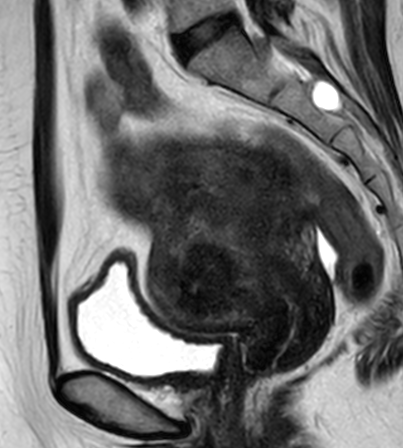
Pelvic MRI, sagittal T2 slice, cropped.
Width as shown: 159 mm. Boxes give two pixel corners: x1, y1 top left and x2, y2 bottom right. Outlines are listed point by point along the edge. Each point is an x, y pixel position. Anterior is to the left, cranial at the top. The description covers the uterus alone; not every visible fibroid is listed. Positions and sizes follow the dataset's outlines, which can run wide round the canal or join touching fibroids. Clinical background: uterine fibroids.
This image runs through the endocervical canal, with the endometrium out of plane. This slice shows at least three leiomyomas. Leiomyoma 1: 47 x 35 mm, heterogeneous T2 signal. Leiomyoma 2: 50 x 29 mm, T2 isointense to the myometrium. Leiomyoma 3: 8 x 6 mm, intramural/subserosal. This slice cuts leiomyoma 1 off-center.
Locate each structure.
Whole uterus: outline 125,140 216,140 276,154 291,167 315,202 315,250 331,299 329,324 312,353 281,371 254,370 244,361 235,332 187,325 163,309 146,281 150,232 116,208 98,183 98,158 109,145.
The endocervical canal is seen at outline 288,300 293,303 295,307 294,331 288,343 275,360 274,370 270,371 269,368 274,358 289,336 291,325 291,312.
Leiomyoma 1 is seen at outline 191,236 244,249 252,262 255,281 266,293 267,310 262,315 227,320 193,319 165,298 159,285 162,260 174,244.
Leiomyoma 2: outline 204,151 265,157 274,164 273,180 225,222 177,211 151,191 149,178 163,163.
Leiomyoma 3 lies at box x1=298 y1=204 x2=317 y2=218.